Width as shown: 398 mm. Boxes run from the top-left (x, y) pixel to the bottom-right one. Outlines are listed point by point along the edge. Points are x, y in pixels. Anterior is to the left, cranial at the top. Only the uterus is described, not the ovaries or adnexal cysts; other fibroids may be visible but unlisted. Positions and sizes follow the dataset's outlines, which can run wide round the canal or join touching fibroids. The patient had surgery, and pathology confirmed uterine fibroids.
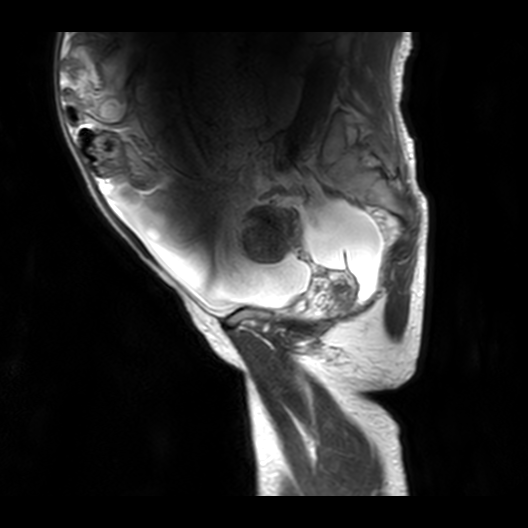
MRI of the pelvis, T2-weighted sagittal image, whole slice.
Findings: Level: through fibroid tissue at the edge of the uterus. There is a 53 x 44 mm myoma.
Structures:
- Myoma: box (241, 203) to (299, 263)
Impression: Uterine myoma, 53 x 44 mm in this plane.